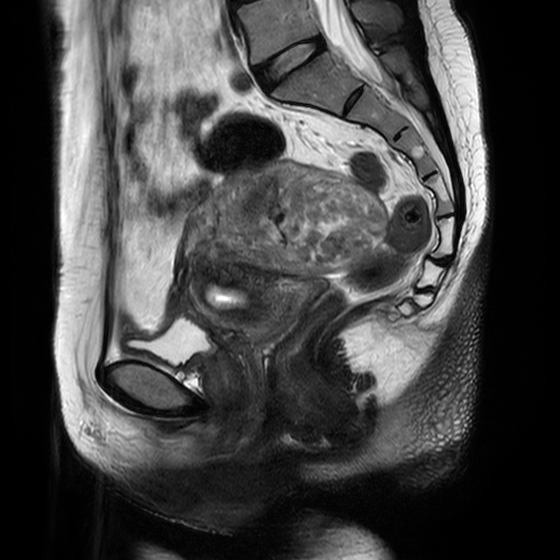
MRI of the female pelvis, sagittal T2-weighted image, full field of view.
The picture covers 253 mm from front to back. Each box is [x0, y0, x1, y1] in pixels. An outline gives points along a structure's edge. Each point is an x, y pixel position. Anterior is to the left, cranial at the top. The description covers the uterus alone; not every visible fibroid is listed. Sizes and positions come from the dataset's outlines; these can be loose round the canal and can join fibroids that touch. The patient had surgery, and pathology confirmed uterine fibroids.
Level: through the cervix and its canal but beside the endometrium. A 55 x 39 mm fibroid is seen. This slice cuts it off-center.